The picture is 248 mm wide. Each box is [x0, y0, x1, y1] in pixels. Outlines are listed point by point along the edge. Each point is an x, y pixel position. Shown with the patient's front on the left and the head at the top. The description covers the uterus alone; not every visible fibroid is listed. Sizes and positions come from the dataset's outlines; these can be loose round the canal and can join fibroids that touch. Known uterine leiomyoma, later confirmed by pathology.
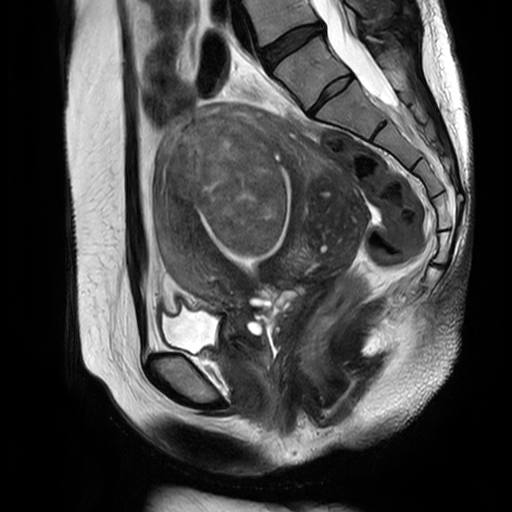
MRI of the female pelvis, T2-weighted sagittal section.
Level: along the endocervical canal and up the endometrial canal. In this plane the uterus measures 132 x 105 mm, fibroids included. Two fibroids are recorded on this image. Fibroid 1: 74 x 53 mm, submucosal. Fibroid 2: 44 x 30 mm, intramural, reaching the serosa, T2 hypointense to the myometrium. Fibroid 1 borders the endometrium but lies partly within the myometrium. There are nabothian cysts, up to 9 mm.
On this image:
- Uterus with any fibroids: box [152, 101, 370, 367]
- Endometrial and endocervical canal: box [197, 167, 306, 357]
- Fibroid 1: box [168, 113, 287, 257]
- Fibroid 2: box [302, 171, 363, 259]
- Nabothian cyst 1: box [246, 321, 261, 333]
- Nabothian cyst 2: box [249, 298, 262, 305]
- Nabothian cyst 3: box [276, 327, 279, 332]
- Nabothian cyst 4: box [255, 316, 260, 319]
- Nabothian cyst 5: box [265, 301, 269, 304]